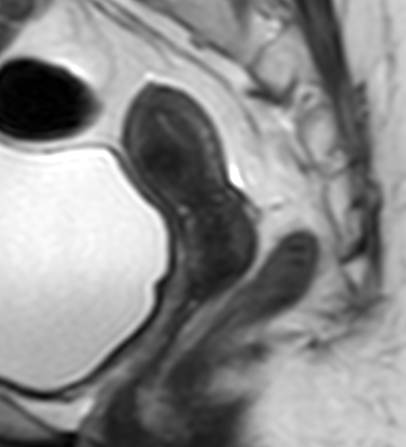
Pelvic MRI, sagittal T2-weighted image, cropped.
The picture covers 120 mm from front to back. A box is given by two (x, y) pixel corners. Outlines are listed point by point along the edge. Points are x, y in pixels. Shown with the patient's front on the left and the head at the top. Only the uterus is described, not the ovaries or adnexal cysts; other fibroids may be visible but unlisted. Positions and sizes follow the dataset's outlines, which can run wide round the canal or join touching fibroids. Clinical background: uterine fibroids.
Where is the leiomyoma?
Box (151, 149)-(181, 177).
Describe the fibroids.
An intramural leiomyoma in the anterior body at (166, 164) measures 10 x 9 mm. It is larger on neighboring slices. It is hypointense to the myometrium on T2.
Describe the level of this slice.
Level: through the edge of the endometrial canal.
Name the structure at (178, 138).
Endometrial canal.